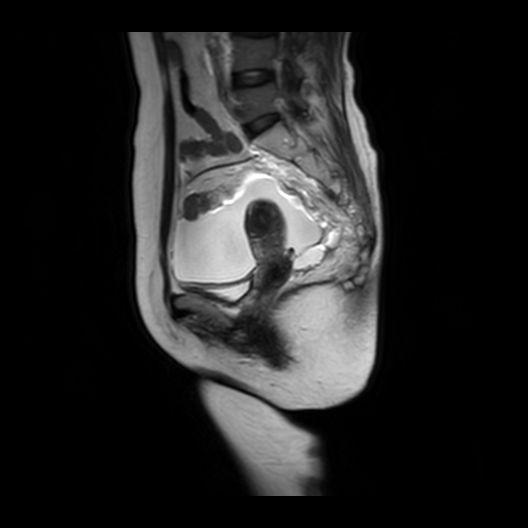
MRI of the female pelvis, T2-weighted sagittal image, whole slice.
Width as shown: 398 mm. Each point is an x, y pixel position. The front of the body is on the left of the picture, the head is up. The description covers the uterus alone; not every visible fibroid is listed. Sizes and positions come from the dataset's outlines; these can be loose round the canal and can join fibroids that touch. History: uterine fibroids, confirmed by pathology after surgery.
Level: through the myometrium, at the margin of the endometrial canal.
Myometrium: (267, 241).
The endometrium lies at (262, 217).